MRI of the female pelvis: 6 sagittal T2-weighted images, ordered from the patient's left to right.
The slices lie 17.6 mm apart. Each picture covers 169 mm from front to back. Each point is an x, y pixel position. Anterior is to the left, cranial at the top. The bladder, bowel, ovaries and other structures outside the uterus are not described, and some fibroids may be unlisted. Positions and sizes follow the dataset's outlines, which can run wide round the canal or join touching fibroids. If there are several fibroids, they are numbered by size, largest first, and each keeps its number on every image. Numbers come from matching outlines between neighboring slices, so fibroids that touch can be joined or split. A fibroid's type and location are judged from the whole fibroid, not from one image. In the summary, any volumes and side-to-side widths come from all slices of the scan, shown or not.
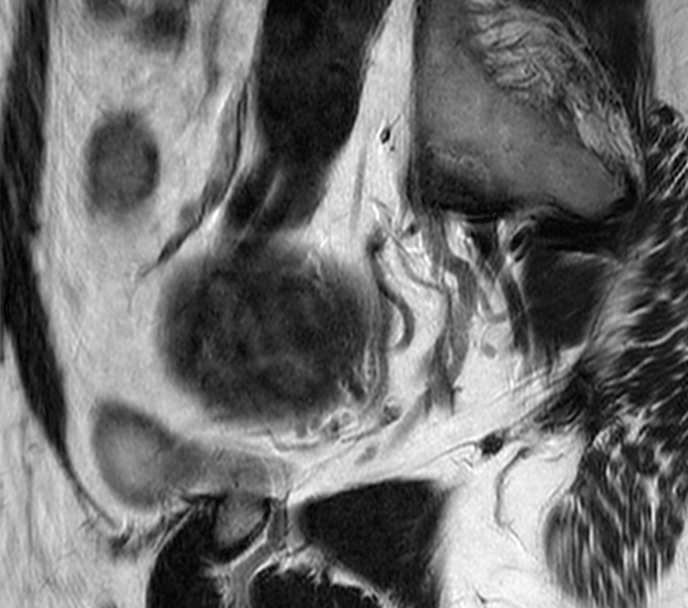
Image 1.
The slice passes through fibroid tissue at the edge of the uterus. At least one fibroid is seen. Fibroid 1 at (272, 336): 5.3 x 4.4 cm.
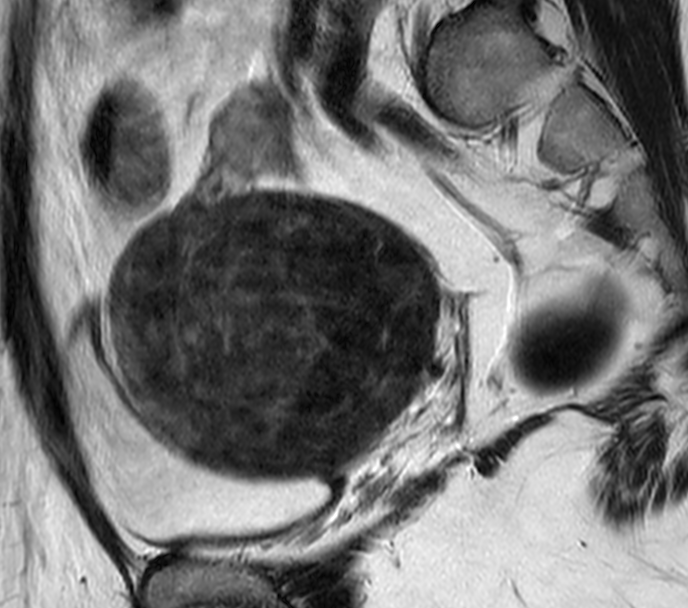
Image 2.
Level: through fibroid tissue at the edge of the uterus. One fibroid is recorded on this image. Fibroid 1 at (273, 337): 8.3 x 7.2 cm, T2 hypointense to the myometrium.
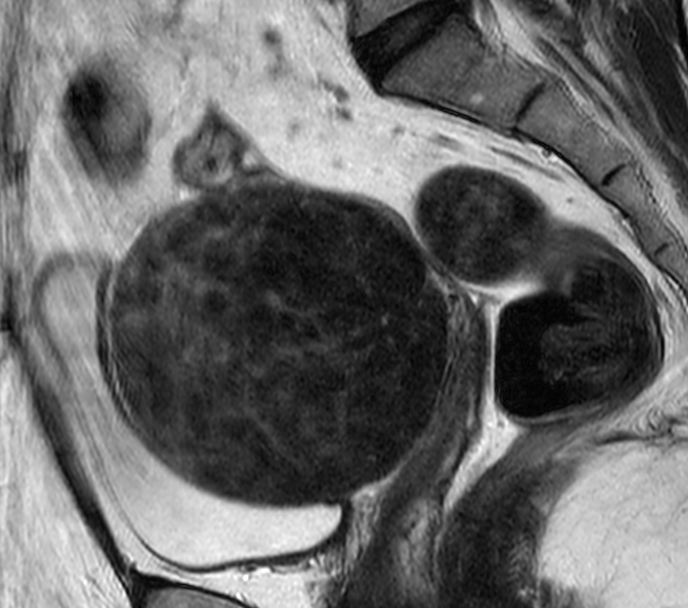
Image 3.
The slice passes through the left lateral part of the uterus, away from the endometrium. At least one fibroid is seen. Fibroid 1 at (278, 347): 8.6 x 8.0 cm, T2 hypointense to the myometrium.
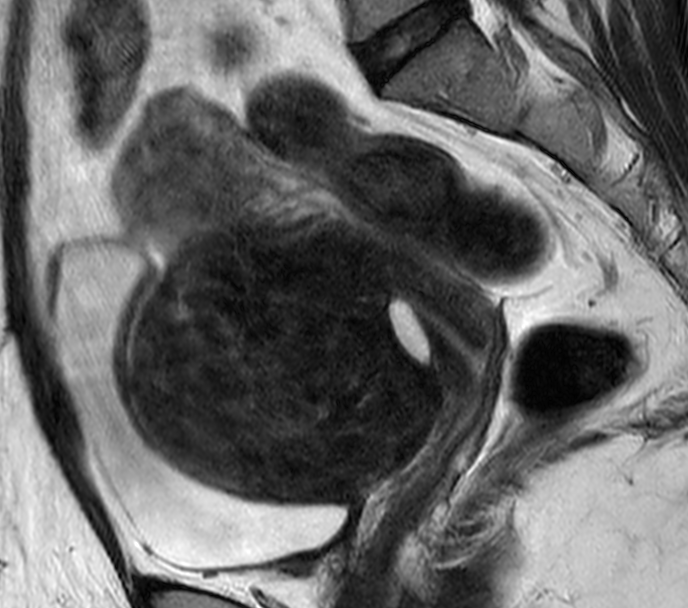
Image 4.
This image runs through the cervix and its canal but beside the endometrium. One fibroid is recorded on this image. Fibroid 1 at (291, 373): 7.8 x 6.2 cm, T2 hypointense to the myometrium.
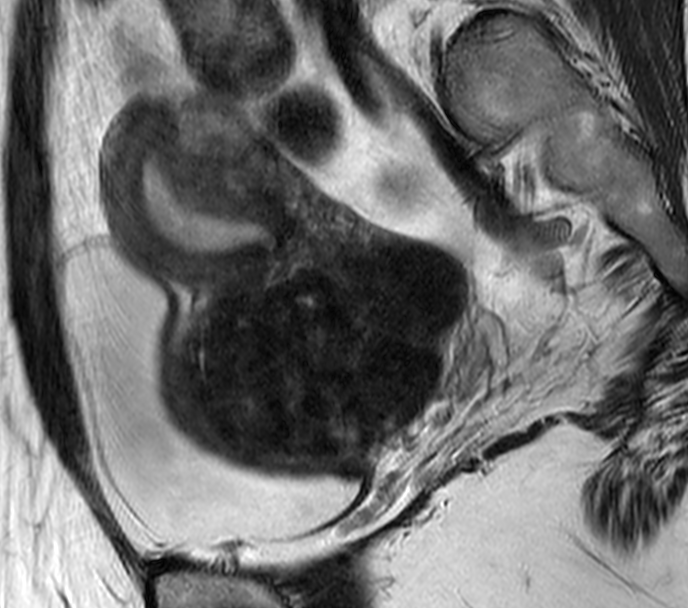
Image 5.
This image runs through the body of the uterus and its endometrium. This slice shows at least two fibroids. Fibroid 1 at (318, 365): 7.4 x 5.3 cm, T2 hypointense to the myometrium. Fibroid 2 at (214, 165): 2.9 x 2.3 cm, in the posterior body just below the fundus, T2 isointense to the myometrium.
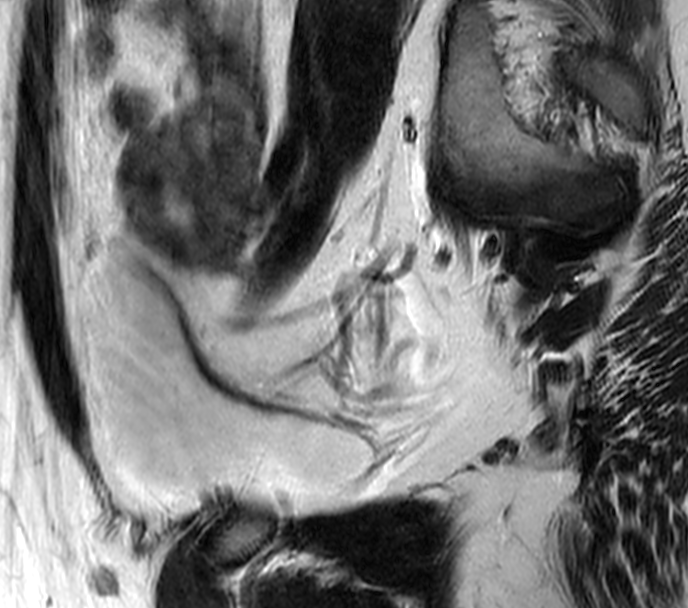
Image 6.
The slice passes through the edge of the endometrial canal.
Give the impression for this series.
There are at least two fibroids. Fibroid 1, the largest (image 3): 8.6 x 8.0 x 9.2 cm, T2 hypointense to the myometrium. Fibroid 2 (image 5): 2.9 x 2.3 x 2.2 cm, in the posterior body just below the fundus, T2 isointense to the myometrium. The fibroids together take up about 329 mL.